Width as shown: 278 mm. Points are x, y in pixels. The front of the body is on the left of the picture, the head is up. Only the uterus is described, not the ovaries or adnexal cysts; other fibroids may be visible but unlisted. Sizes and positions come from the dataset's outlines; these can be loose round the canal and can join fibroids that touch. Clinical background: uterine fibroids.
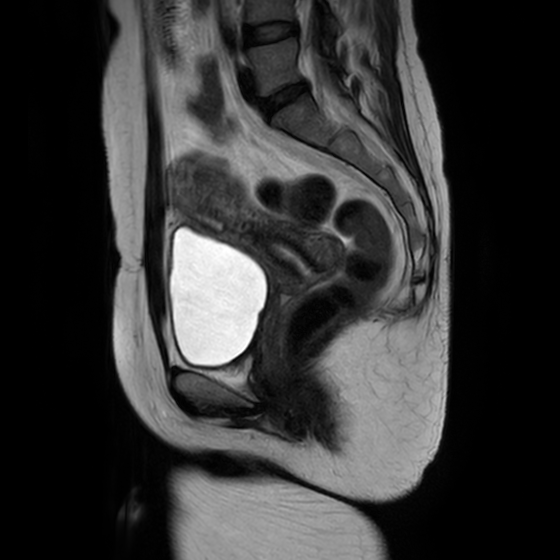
MRI of the uterus, T2-weighted sagittal image, full field of view.
Findings: This image runs through the endocervical canal, with the endometrium out of plane. A 1.8 x 1.3 cm intramural/subserosal myoma is seen. It lies mostly within the myometrium and has a subserosal part. It is about isointense to the myometrium on T2.
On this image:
- Myometrium: (207, 193)
- Endocervical canal: (280, 250)
- Myoma: (325, 249)
Impression: Intramural/subserosal uterine myoma, 1.8 x 1.3 cm in this plane.